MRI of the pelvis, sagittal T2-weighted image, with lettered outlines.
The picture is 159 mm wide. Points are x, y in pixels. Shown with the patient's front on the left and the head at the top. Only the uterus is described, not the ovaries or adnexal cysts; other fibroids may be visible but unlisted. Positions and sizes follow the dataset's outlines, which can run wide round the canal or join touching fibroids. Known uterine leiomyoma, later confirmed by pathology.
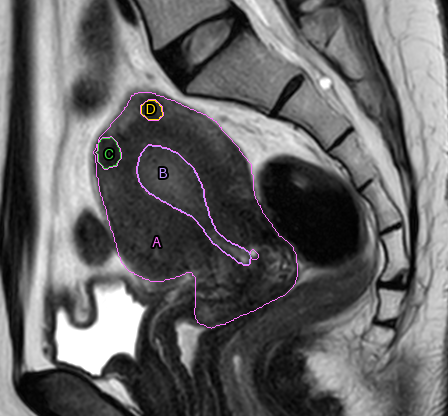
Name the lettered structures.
A: myometrium
B: endometrial and endocervical canal
C: fibroid 1
D: fibroid 2
This image runs through the body of the uterus and its endometrium. Two fibroids are recorded on this image. Fibroid 1 at (109, 154): 12 x 9 mm, intramural/subserosal, in the anterior fundus, T2 hypointense to the myometrium. Fibroid 2 at (152, 110): 9 x 7 mm, intramural, in the fundus. There is a nabothian cyst of 4 mm.